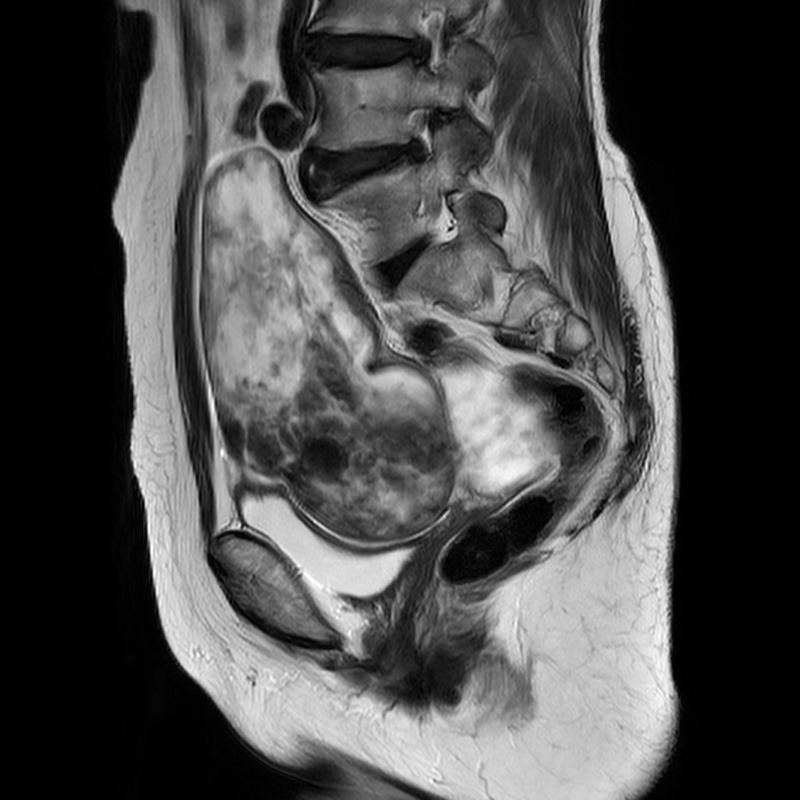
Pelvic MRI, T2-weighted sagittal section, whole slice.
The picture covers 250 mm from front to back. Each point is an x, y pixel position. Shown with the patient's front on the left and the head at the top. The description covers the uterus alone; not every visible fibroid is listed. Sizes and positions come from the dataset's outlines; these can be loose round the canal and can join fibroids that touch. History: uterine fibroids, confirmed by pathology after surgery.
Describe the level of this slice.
This image runs through a fibroid, away from the endometrium.
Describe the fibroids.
A 14.1 x 8.0 cm leiomyoma is seen. It is heterogeneous on T2, with areas of lower and higher signal.
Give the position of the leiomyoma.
(311, 394).